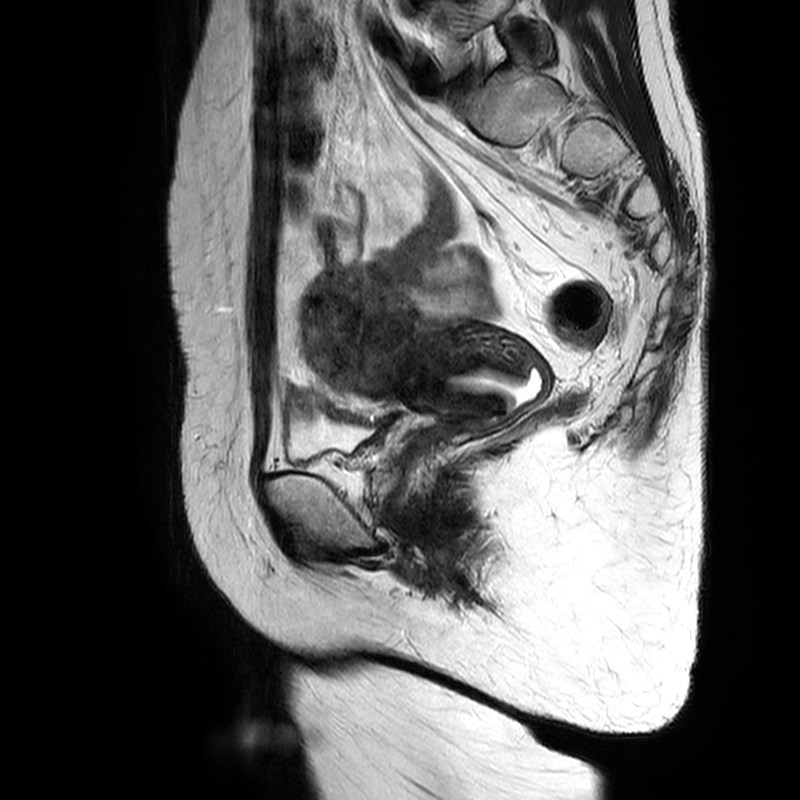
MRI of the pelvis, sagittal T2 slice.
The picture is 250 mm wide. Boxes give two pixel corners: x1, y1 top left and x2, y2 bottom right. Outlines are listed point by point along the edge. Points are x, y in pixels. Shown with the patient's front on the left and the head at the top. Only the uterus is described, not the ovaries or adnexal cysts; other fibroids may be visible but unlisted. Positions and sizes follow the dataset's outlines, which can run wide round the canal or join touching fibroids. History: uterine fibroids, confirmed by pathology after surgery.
The slice passes through the cervix and its canal but beside the endometrium.
The uterus with any fibroids occupies box x1=299 y1=262 x2=534 y2=415.
The endocervical canal occupies outline 478,370 494,370 506,375 528,377 506,413 507,400 499,392 468,393 448,382 451,374 459,377.